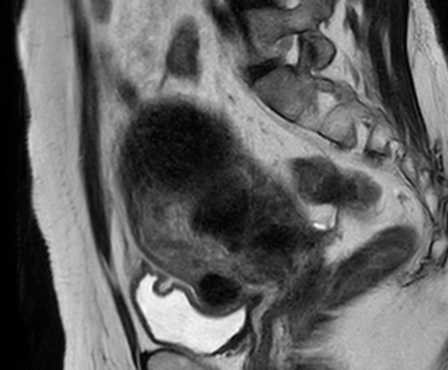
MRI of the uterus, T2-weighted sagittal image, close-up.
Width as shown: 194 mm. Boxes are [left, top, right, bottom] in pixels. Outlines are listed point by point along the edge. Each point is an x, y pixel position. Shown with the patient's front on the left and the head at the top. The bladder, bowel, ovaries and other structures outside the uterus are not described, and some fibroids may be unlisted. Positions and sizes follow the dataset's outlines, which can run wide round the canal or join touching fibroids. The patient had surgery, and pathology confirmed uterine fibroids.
This image runs through the lateral part of the uterus. Four fibroids are recorded on this image. Fibroid 1: 50 x 42 mm, T2 hypointense to the myometrium. Fibroid 2: 35 x 27 mm, T2 hypointense to the myometrium. Fibroid 3: 35 x 22 mm, heterogeneous T2 signal. Fibroid 4: 20 x 16 mm, intramural, T2 hypointense to the myometrium. This slice cuts fibroid 1 off-center.
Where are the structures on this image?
The uterus with any fibroids occupies outline 179,98 193,100 225,121 240,152 269,171 309,221 336,234 312,266 282,288 251,291 236,307 221,311 205,306 190,287 138,249 118,181 119,147 134,114.
Fibroid 1 occupies outline 181,104 204,113 231,141 228,171 191,192 161,191 151,185 130,190 122,157 136,116 151,106.
Fibroid 2: outline 235,177 249,189 251,222 244,246 228,255 208,235 189,229 204,192.
Fibroid 3 lies at outline 273,225 291,225 307,231 325,230 313,245 300,268 293,272 286,264 284,251 275,249 268,252 247,248 253,236 258,232 264,232.
Fibroid 4: outline 209,275 235,276 243,283 239,295 223,308 212,307 198,293 199,280.